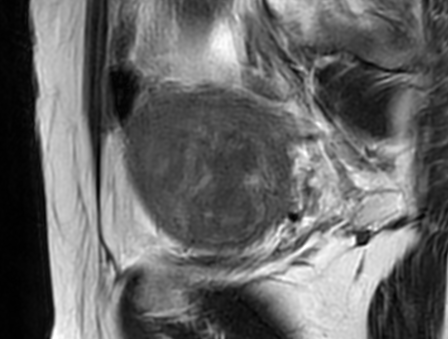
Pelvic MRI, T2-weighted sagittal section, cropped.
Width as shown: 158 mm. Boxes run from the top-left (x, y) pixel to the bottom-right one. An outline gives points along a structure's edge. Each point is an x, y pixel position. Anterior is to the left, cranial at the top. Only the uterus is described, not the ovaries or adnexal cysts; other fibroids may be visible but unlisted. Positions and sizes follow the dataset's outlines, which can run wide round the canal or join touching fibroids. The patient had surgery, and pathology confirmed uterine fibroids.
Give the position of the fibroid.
Box (147, 120) to (271, 242).
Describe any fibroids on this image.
A 47 x 45 mm fibroid is seen. It is about isointense to the myometrium on T2.
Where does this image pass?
This image runs through the lateral part of the uterus, away from the endometrium.